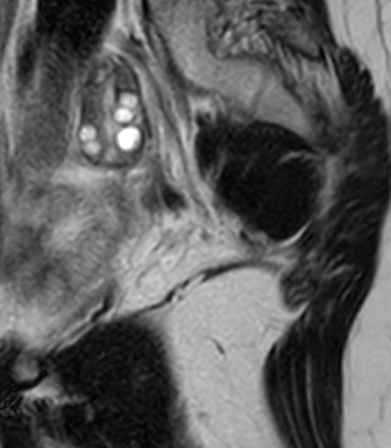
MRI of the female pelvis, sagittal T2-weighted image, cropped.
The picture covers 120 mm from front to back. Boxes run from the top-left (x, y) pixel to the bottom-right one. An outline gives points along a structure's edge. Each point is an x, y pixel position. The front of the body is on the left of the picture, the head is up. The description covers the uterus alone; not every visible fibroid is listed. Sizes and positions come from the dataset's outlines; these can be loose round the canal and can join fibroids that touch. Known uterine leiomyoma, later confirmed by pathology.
The slice passes through fibroid tissue at the edge of the uterus. A fibroid measures 1.0 x 0.6 cm. It is larger on neighboring slices.
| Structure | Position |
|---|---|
| fibroid | box (162, 186) to (187, 209) |